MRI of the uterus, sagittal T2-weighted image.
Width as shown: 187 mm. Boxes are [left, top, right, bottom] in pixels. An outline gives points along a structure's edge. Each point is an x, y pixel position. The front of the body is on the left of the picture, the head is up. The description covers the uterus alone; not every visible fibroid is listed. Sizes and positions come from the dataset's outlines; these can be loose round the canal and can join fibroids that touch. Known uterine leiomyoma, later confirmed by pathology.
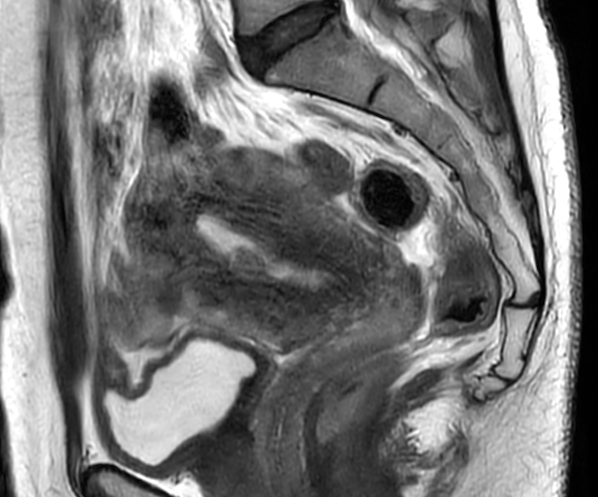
This image runs through the body of the uterus and its endometrium. At least four fibroids are seen. Fibroid 1: 1.4 x 1.0 cm, intramural, low in the posterior body, near the isthmus, T2 isointense to the myometrium. Fibroid 2: 1.3 x 1.0 cm, T2 hypointense to the myometrium. Fibroid 3: 1.2 x 1.0 cm, intramural/subserosal, at the posterior fundus, T2 isointense to the myometrium. Fibroid 4: 1.2 x 0.9 cm, submucosal. Fibroid 1 lies 6 mm from the endometrium.
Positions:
- Whole uterus: box [123, 148, 413, 351]
- Endometrium: outline 201,217 208,217 229,227 279,260 292,261 300,267 321,269 334,279 326,276 321,284 311,287 298,280 268,274 262,260 245,247 236,248 225,255 195,229 196,220
- Fibroid 1: box [298, 208, 323, 249]
- Fibroid 2: box [146, 197, 180, 229]
- Fibroid 3: box [224, 148, 254, 185]
- Fibroid 4: box [230, 248, 265, 278]